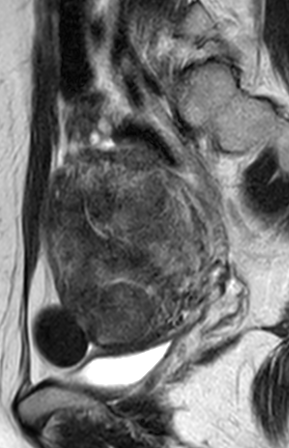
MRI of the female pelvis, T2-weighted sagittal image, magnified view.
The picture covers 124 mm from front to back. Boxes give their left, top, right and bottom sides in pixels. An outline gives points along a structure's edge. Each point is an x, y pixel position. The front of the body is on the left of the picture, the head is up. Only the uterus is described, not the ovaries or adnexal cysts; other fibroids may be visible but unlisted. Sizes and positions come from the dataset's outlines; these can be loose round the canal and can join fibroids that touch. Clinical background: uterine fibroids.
The plane lies through the body of the uterus and its endometrium. This slice shows at least three myomas. Myoma 1 at (120, 312): 30 x 29 mm, intramural, T2 isointense to the myometrium. Myoma 2 at (60, 333): 28 x 24 mm, subserosal, T2 hypointense to the myometrium. Myoma 3 at (101, 206): 12 x 9 mm, submucosal, T2 hypointense to the myometrium.